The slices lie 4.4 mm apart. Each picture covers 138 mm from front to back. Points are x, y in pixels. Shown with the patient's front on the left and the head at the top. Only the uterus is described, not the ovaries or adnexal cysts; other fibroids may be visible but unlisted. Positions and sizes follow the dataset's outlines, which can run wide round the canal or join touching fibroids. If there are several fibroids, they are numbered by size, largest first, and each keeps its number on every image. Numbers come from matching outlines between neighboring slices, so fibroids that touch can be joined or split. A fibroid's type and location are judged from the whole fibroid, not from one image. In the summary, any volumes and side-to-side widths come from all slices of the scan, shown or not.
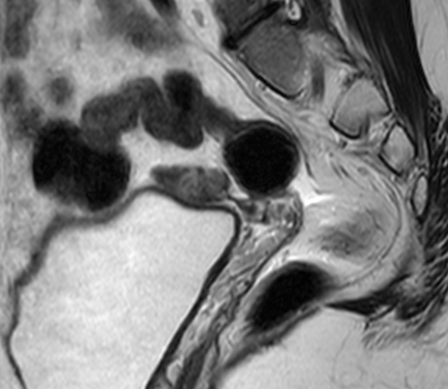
MRI of the pelvis: 15 sagittal T2 slices, from the patient's right to left.
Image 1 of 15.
The plane lies through the right lateral part of the uterus, away from the endometrium.
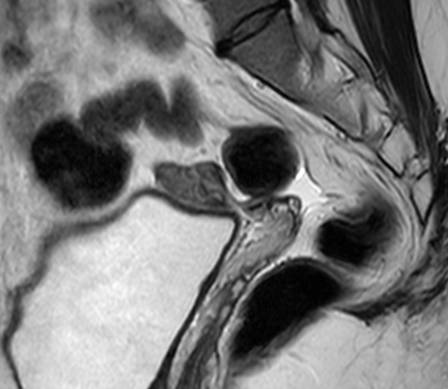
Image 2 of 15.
Level: through the right lateral part of the uterus, away from the endometrium.
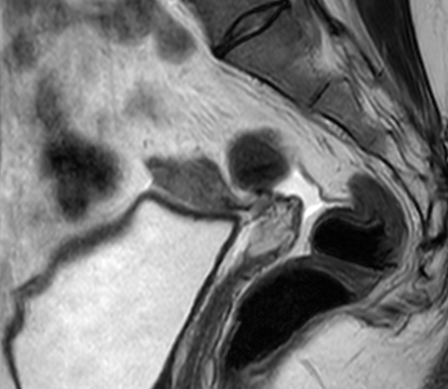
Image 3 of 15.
This image runs through the right lateral part of the uterus, away from the endometrium.
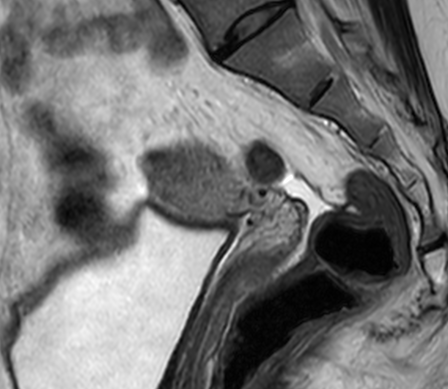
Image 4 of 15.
The plane lies through the right lateral part of the uterus.
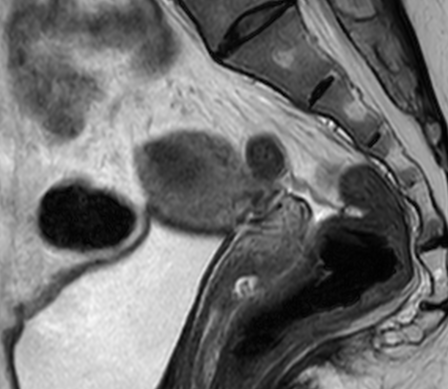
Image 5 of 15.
The plane lies through the cervix and its canal but beside the endometrium.
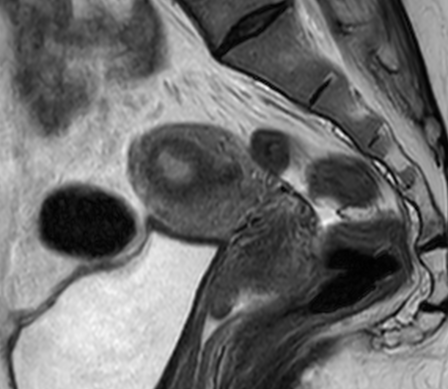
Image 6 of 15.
Level: through the endometrial canal. One fibroid is recorded on this image. Fibroid 2 at (230, 173): 8 x 6 mm, intramural, in the posterior body.
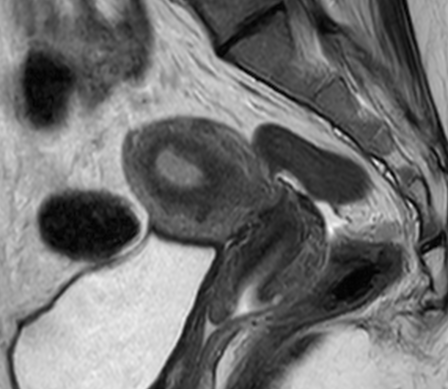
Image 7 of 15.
Level: along the endocervical canal and up the endometrial canal.
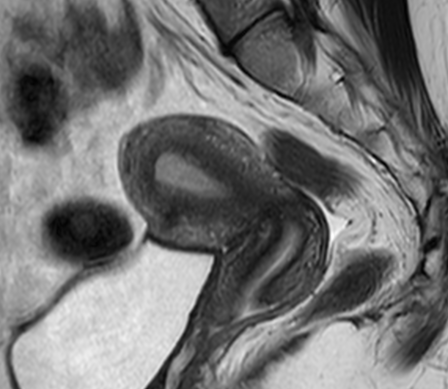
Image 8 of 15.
The plane lies through the endometrial and endocervical canals. At least one fibroid is seen. Fibroid 3 at (172, 216): 7 x 6 mm, intramural, in the anterior body.
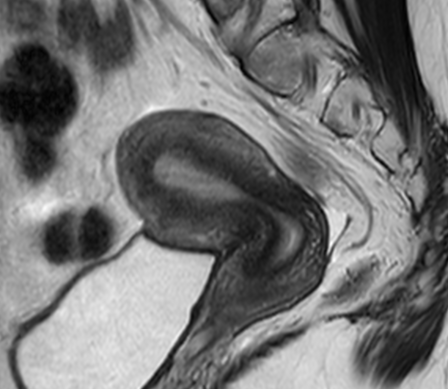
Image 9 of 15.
The plane lies through the endometrial canal.
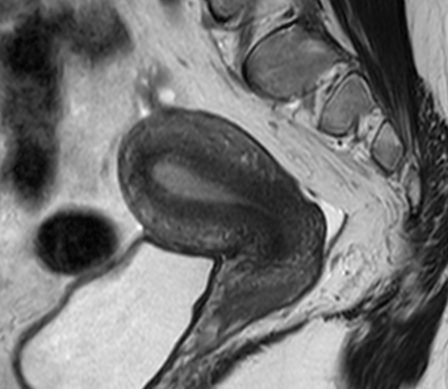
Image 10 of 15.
The plane lies through the endometrial canal.
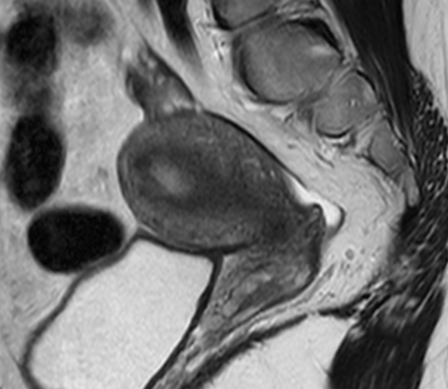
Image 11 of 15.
The slice passes through the body of the uterus and its endometrium.
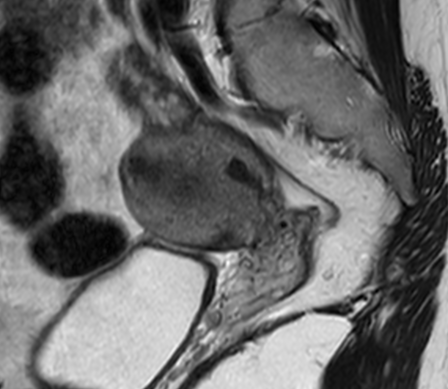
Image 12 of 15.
Level: through the left lateral part of the uterus. Two fibroids are recorded on this image. Fibroid 1 at (140, 165): 1.1 x 0.5 cm, intramural/subserosal, at the left lateral fundus. Fibroid 4 at (236, 169): 6 x 6 mm, intramural, in the posterior uterine body.
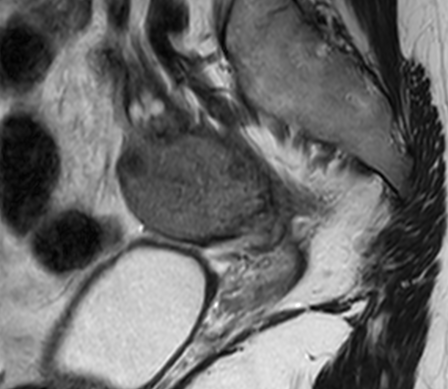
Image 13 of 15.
The plane lies through the left lateral part of the uterus, away from the endometrium. One fibroid is recorded on this image. Fibroid 1 at (132, 162): 8 x 7 mm, intramural/subserosal, at the left lateral fundus. Fibroid 1 lies mostly within the myometrium and has a subserosal part.
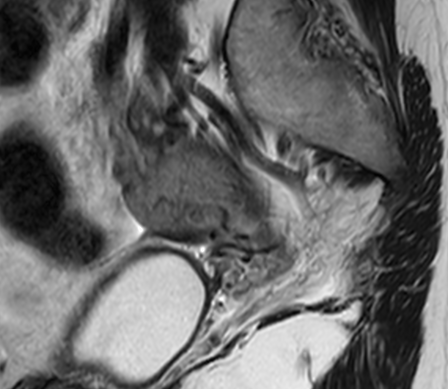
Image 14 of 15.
This image runs through the left lateral part of the uterus.
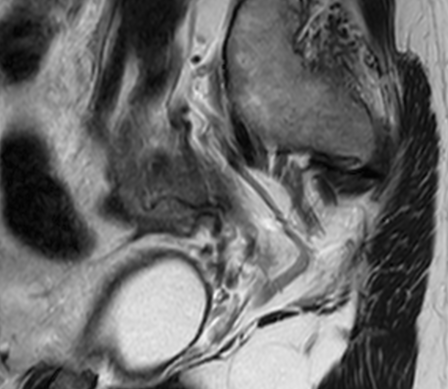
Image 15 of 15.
The slice passes through the left lateral part of the uterus, away from the endometrium.
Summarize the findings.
- Anteverted uterus.
- Uterine size with any fibroids: about 7.4 x 5.5 x 6.6 cm, 90 mL.
- There are at least four fibroids.
- Fibroid 1, the largest (image 13): 8 x 7 mm, intramural/subserosal, at the left lateral fundus.
- Fibroid 2 (image 6): 8 x 6 mm, intramural, in the posterior body.
- Fibroid 3 (image 8): 7 x 6 mm, intramural, in the anterior uterine body.
- Pathology after surgery confirmed uterine fibroids.